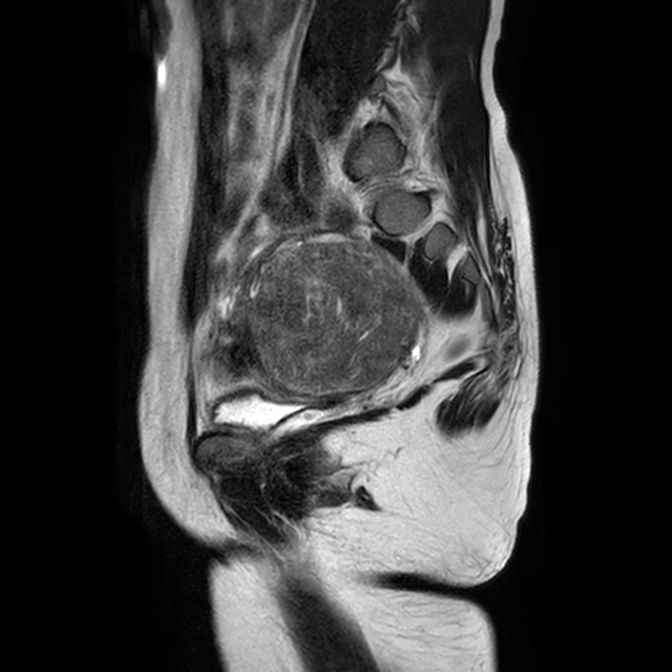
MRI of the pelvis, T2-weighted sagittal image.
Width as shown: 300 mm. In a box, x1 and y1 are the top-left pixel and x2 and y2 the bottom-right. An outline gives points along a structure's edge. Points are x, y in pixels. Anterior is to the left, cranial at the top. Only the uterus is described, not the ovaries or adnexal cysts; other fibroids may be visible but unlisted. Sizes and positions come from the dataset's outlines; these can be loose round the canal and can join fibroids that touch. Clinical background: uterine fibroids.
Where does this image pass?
Level: through the lateral part of the uterus.
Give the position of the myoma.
Box x1=250 y1=234 x2=417 y2=392.
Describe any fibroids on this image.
A 7.7 x 7.1 cm myoma is seen. It is about isointense to the myometrium on T2.